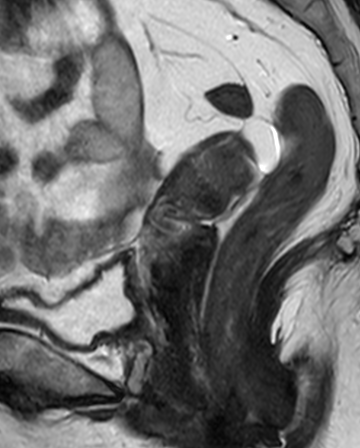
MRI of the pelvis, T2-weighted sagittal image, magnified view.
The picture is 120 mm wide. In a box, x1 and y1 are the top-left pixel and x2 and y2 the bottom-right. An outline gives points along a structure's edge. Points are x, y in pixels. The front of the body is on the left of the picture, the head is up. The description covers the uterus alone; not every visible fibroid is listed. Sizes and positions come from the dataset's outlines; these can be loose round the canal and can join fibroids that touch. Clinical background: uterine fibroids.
The slice passes through the lateral part of the uterus. A 9 x 7 mm fibroid is seen.
Uterus with any fibroids: outline 218,134 239,134 249,141 256,157 255,179 239,189 220,213 197,221 201,236 191,274 178,287 160,287 143,266 138,236 176,165 202,140.
The fibroid is seen at box x1=198 y1=191 x2=220 y2=211.